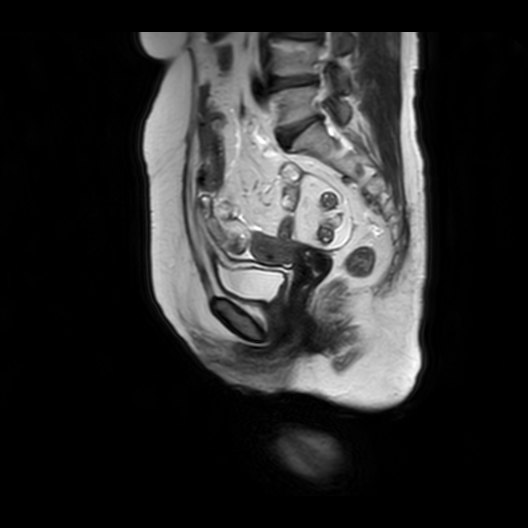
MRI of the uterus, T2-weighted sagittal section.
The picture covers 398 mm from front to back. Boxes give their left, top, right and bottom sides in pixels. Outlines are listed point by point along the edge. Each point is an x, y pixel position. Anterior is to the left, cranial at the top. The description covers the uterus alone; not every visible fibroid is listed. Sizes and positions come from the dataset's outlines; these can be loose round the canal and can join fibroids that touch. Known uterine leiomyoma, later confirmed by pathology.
This image runs through the endocervical canal and the edge of the endometrial canal. A 7 x 5 mm fibroid is seen at (270, 257).